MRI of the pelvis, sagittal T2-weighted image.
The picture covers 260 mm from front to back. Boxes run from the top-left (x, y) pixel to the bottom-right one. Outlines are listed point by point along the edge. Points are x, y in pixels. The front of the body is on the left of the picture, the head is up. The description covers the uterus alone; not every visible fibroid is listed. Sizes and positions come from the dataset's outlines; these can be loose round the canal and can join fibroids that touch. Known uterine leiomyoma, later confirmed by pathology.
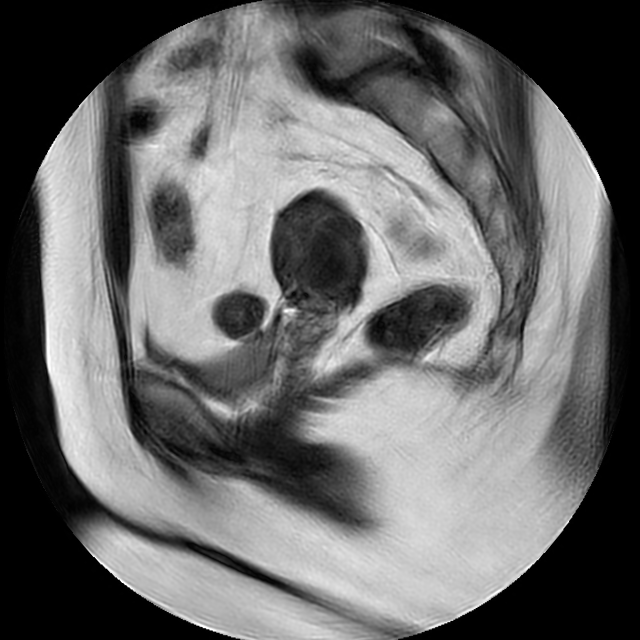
The plane lies through the lateral part of the uterus, away from the endometrium. There is a 2.4 x 1.9 cm fibroid at (327, 265). It is hypointense to the myometrium on T2.